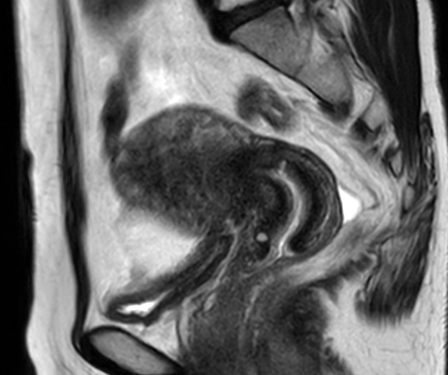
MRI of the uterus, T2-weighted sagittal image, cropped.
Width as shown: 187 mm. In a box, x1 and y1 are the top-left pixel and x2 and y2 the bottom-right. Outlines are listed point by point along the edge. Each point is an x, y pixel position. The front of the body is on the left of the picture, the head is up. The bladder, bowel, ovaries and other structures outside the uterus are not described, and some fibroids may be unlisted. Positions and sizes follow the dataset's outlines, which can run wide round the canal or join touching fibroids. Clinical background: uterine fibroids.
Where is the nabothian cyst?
Box x1=256 y1=232 x2=268 y2=242.
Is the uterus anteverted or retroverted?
The uterus lies anteverted.
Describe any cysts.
A 6 mm nabothian cyst is seen.
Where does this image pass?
The slice passes along the endocervical canal and up the endometrial canal.